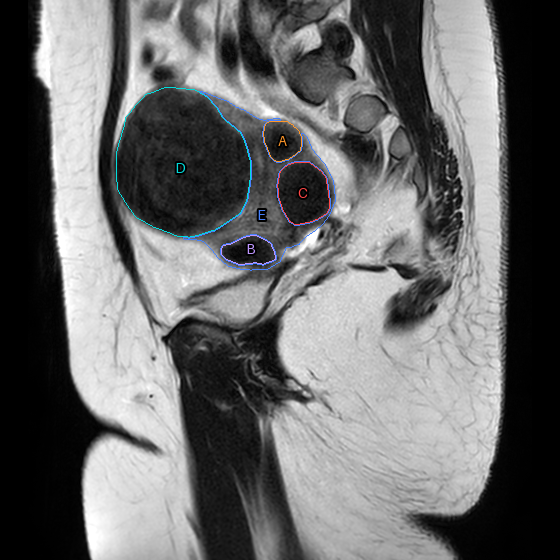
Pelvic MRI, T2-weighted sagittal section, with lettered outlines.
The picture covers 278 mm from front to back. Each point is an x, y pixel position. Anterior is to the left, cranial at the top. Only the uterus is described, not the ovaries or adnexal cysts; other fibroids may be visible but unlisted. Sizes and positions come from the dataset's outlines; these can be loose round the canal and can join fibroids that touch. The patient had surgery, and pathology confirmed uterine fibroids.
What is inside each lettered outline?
A: fibroid 3
B: fibroid 4
C: fibroid 2
D: fibroid 1
E: myometrium
This image runs through the lateral part of the uterus. At least four fibroids are seen. Fibroid 1 at (181, 168): 7.6 x 6.8 cm. Fibroid 2 at (303, 193): 3.2 x 2.9 cm. Fibroid 3 at (283, 141): 2.2 x 2.0 cm, intramural/subserosal. Fibroid 4 at (251, 249): 2.8 x 1.6 cm, intramural. All are T2 hypointense to the myometrium.